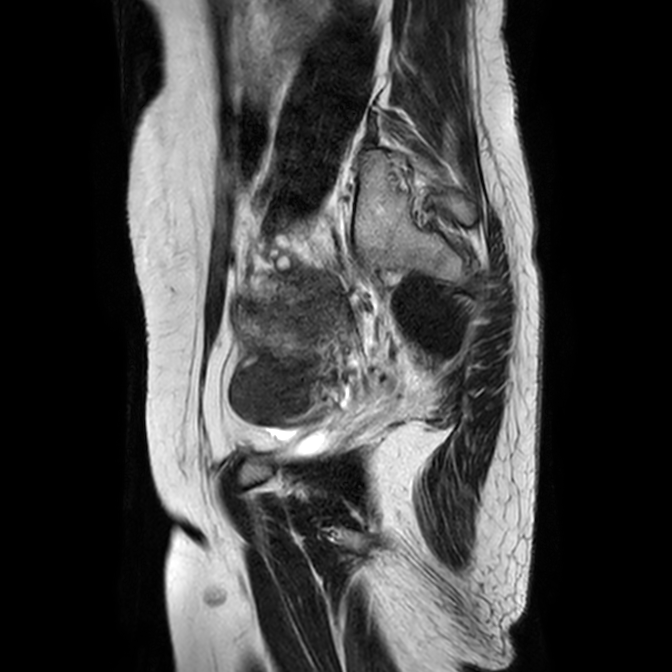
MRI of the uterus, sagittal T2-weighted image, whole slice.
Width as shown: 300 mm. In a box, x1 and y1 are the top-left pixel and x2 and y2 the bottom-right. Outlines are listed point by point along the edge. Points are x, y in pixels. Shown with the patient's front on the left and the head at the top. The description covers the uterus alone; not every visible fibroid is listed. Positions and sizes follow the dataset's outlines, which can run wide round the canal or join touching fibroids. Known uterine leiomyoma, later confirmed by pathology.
The plane lies through the lateral part of the uterus, away from the endometrium. An intramural/subserosal fibroid measures 4.6 x 3.6 cm. It is hypointense to the myometrium on T2.
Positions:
- Uterus with any fibroids: box x1=227 y1=269 x2=363 y2=427
- Fibroid: box x1=227 y1=347 x2=320 y2=427